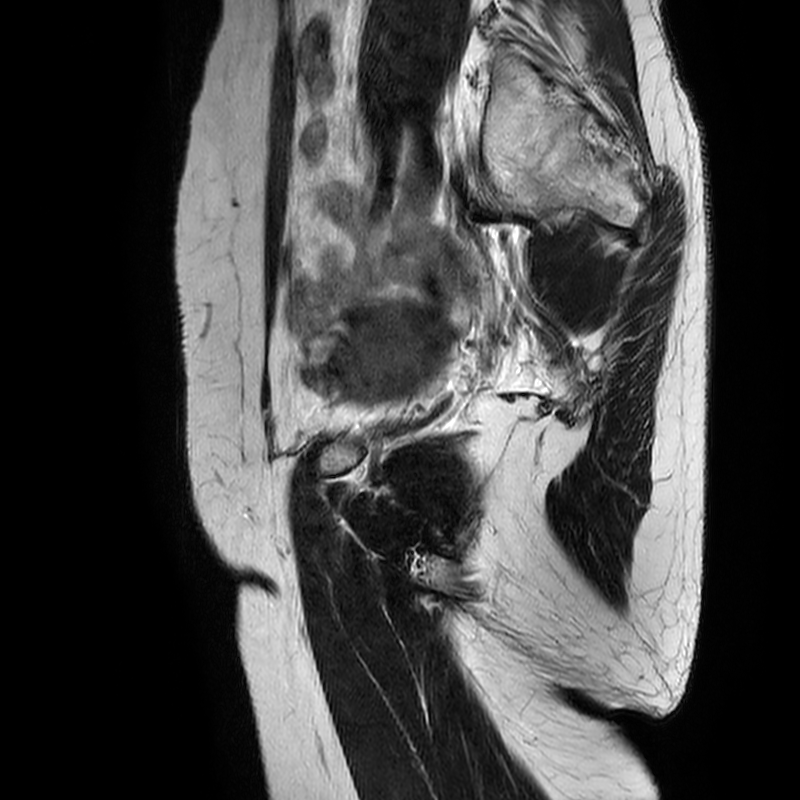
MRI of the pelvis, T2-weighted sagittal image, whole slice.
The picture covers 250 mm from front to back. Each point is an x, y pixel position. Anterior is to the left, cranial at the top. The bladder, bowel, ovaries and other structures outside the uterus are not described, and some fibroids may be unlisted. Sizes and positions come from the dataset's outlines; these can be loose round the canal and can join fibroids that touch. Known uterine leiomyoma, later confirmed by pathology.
The plane lies through fibroid tissue at the edge of the uterus. There is a 41 x 32 mm leiomyoma.
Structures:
- Leiomyoma: (390, 347)